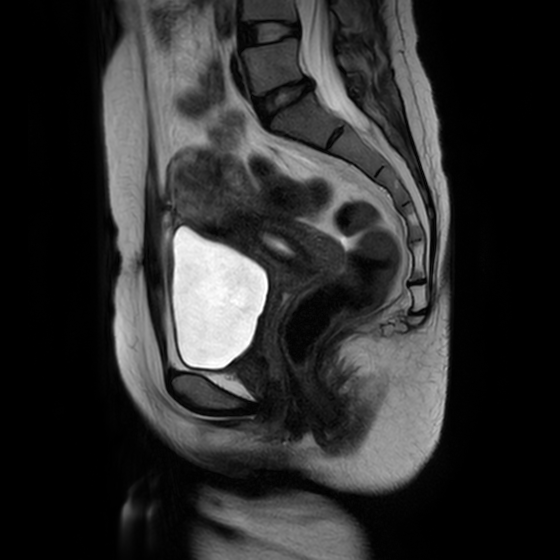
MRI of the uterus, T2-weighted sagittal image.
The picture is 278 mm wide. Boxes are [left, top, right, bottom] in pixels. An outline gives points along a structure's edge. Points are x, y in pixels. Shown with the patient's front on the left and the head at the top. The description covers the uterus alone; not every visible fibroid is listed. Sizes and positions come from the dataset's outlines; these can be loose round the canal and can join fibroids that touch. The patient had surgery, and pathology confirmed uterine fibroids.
This image runs through the endocervical canal and the edge of the endometrial canal. Three myomas are recorded on this image. Myoma 1 at (238, 225): 2.1 x 1.7 cm, intramural, reaching the serosa, T2 hypointense to the myometrium. Myoma 2 at (325, 250): 1.6 x 1.3 cm, intramural. Myoma 3 at (232, 171): 1.6 x 1.0 cm, intramural/subserosal, in the posterior body.